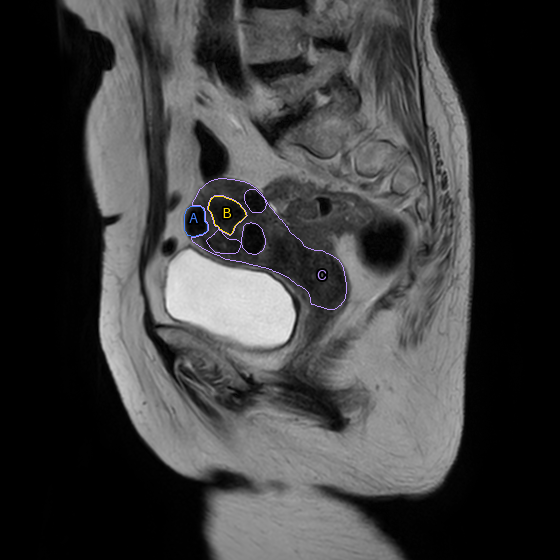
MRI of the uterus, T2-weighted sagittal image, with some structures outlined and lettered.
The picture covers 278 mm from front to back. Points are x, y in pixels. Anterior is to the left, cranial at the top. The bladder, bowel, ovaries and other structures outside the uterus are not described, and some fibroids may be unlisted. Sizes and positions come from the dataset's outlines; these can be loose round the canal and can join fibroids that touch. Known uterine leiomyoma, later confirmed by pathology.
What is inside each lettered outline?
A: leiomyoma 2
B: leiomyoma 1
C: myometrium
Level: through the myometrium, with the endometrium out of plane. This slice shows at least five leiomyomas. Leiomyoma 1 at (227, 213): 2.1 x 1.7 cm, T2 hypointense to the myometrium. Leiomyoma 2 at (194, 218): 1.6 x 1.4 cm, intramural/subserosal, T2 hypointense to the myometrium. Leiomyoma 3 at (253, 241): 1.6 x 1.2 cm, T2 hypointense to the myometrium. Leiomyoma 4 at (219, 243): 1.7 x 1.1 cm, intramural. Leiomyoma 5 at (256, 203): 1.3 x 0.9 cm, intramural/subserosal, T2 hypointense to the myometrium.